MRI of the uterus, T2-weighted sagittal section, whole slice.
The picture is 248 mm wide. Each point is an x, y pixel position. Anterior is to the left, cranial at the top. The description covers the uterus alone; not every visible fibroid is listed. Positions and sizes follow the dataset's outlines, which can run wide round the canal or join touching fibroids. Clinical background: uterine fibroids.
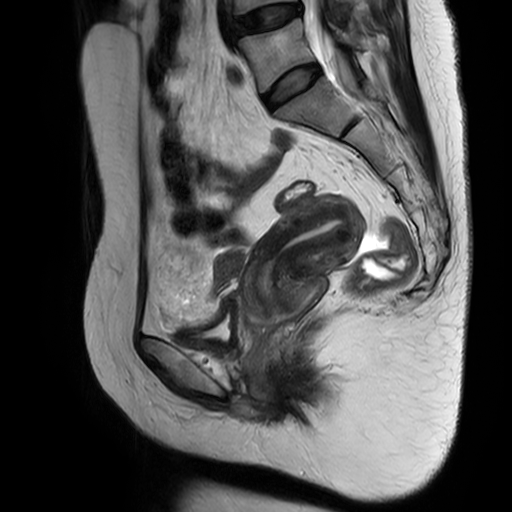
This image runs through the endometrial and endocervical canals. The uterus is retroverted. This slice shows at least three leiomyomas. Leiomyoma 1: 10 x 9 mm, T2 hypointense to the myometrium. Leiomyoma 2: 8 x 6 mm, in the posterior fundus. Leiomyoma 3: 5 x 5 mm, intramural, in the anterior body.
Positions:
- Myometrium: (323, 252)
- Endocervical canal: (265, 286)
- Leiomyoma 1: (338, 210)
- Leiomyoma 2: (342, 237)
- Leiomyoma 3: (295, 221)